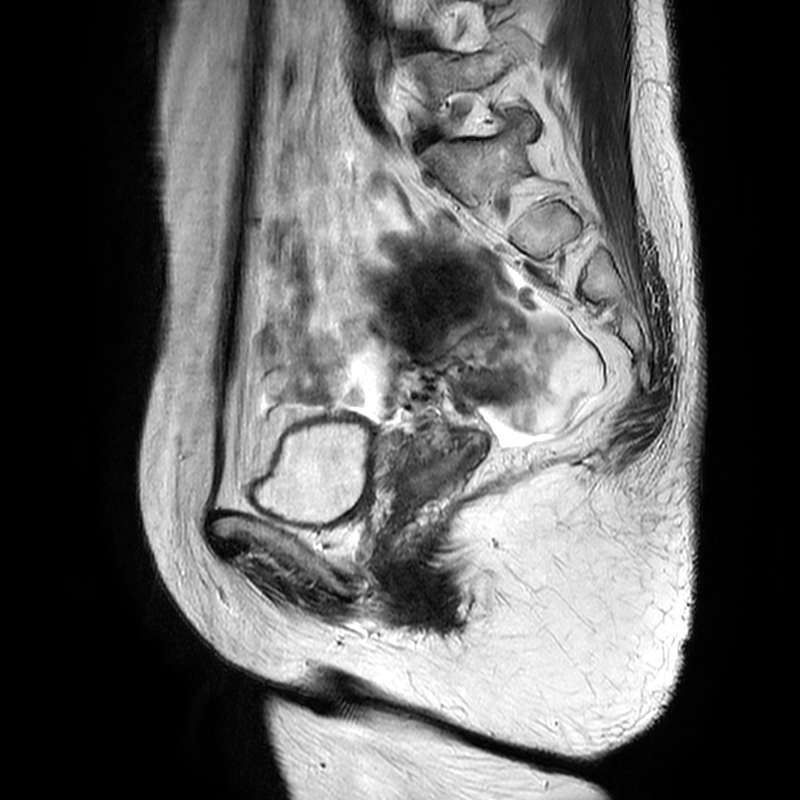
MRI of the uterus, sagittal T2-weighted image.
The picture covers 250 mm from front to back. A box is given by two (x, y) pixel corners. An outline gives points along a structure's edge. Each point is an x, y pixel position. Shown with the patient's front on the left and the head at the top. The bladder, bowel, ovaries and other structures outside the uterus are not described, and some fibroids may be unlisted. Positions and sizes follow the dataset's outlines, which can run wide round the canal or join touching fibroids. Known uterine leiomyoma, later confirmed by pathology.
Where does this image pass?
This image runs through the lateral part of the uterus.
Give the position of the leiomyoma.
Box (389, 263)-(481, 350).
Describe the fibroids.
There is a 3.1 x 2.5 cm leiomyoma. It is larger on neighboring slices. It is hypointense to the myometrium on T2.